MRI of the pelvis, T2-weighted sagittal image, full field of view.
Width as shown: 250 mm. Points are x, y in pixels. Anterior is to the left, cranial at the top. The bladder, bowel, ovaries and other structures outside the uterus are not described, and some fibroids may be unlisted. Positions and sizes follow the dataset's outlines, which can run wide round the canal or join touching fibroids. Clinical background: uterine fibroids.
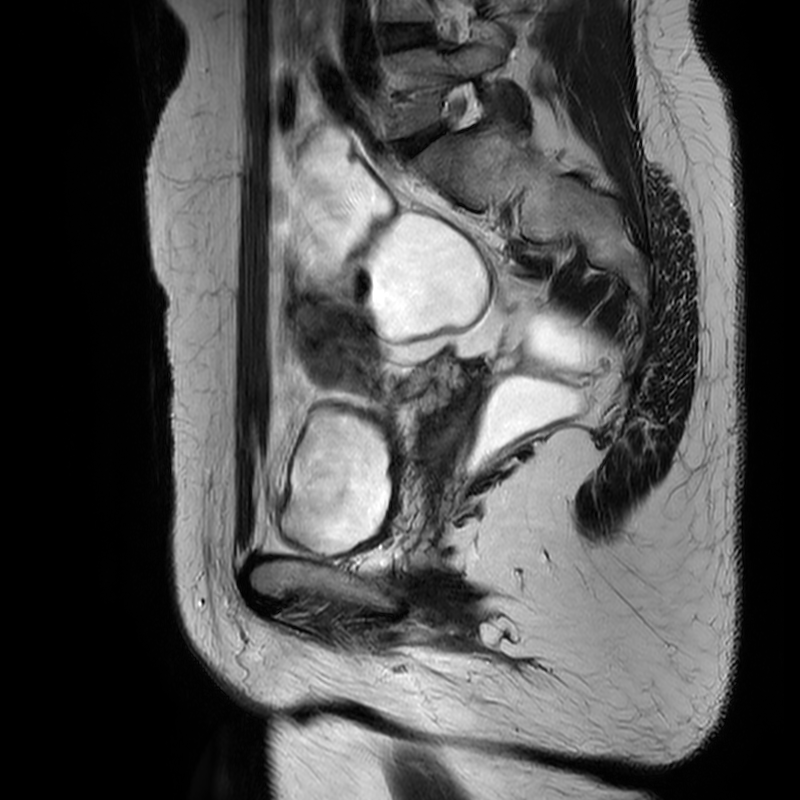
Level: through the lateral part of the uterus, away from the endometrium.
The myometrium is seen at (337, 345).